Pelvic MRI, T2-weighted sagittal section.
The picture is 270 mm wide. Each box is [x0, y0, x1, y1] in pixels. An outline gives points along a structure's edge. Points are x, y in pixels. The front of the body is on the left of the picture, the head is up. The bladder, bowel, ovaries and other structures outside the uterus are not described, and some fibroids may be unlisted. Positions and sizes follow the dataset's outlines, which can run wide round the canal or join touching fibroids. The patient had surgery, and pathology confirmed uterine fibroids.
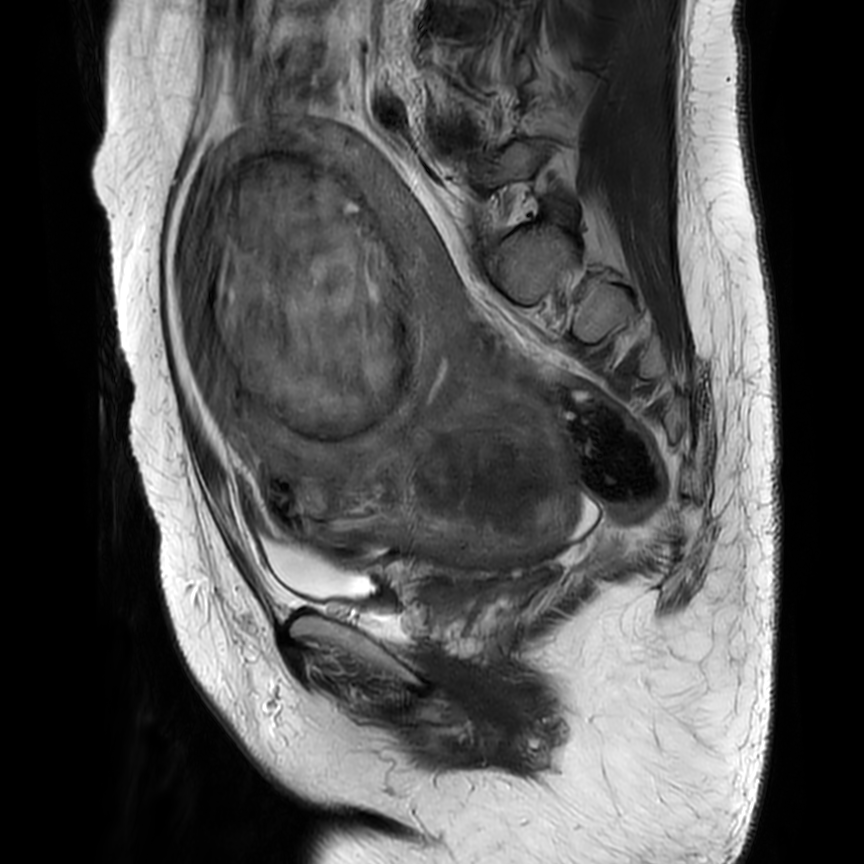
Level: through the edge of the endometrial canal. Two fibroids are recorded on this image. Fibroid 1: 92 x 61 mm, intramural. Fibroid 2: 50 x 38 mm, in the posterior uterine body, T2 hypointense to the myometrium.
[{"name": "whole uterus", "at": "outline 287,114 352,128 385,158 434,222 479,311 551,382 579,489 575,524 554,552 513,568 472,568 420,552 330,547 276,518 261,484 221,433 195,382 179,311 185,201 213,145 250,123"}, {"name": "endometrium", "at": "outline 445,358 447,358 447,362 444,376 432,399 429,403 427,403 432,392 433,384 440,375 443,359"}, {"name": "fibroid 1", "at": "outline 265,159 333,171 362,199 392,251 405,293 408,378 392,415 366,430 320,437 297,428 247,390 226,352 216,315 210,199 228,175"}, {"name": "fibroid 2", "at": "outline 523,422 542,429 561,459 566,493 552,528 512,540 436,522 421,509 407,472 432,439"}]